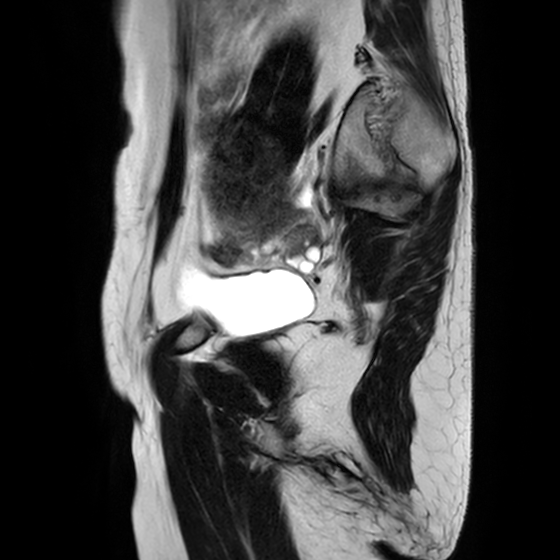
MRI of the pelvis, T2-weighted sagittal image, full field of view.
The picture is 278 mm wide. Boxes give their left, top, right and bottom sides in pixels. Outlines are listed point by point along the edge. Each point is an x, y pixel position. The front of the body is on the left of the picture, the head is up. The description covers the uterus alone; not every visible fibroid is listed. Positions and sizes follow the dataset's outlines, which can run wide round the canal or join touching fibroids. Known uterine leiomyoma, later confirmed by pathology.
Findings: Level: through the lateral part of the uterus. A 4.6 x 4.0 cm myoma is seen. This slice cuts it off-center. On T2 it is hypointense relative to the myometrium.
Impression: Uterine myoma, 4.6 x 4.0 cm in this plane.